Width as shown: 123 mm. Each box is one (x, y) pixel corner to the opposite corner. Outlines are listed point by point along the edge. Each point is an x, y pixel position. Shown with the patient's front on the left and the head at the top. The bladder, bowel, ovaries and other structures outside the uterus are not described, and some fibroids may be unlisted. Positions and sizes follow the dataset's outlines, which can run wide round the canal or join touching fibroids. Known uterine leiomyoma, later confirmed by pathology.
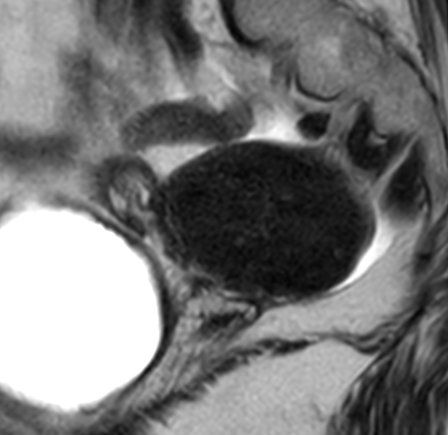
MRI of the pelvis, T2-weighted sagittal section.
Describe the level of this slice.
This image runs through fibroid tissue at the edge of the uterus.
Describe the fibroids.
There is a 62 x 47 mm fibroid.
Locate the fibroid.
Box (151, 142) to (372, 302).